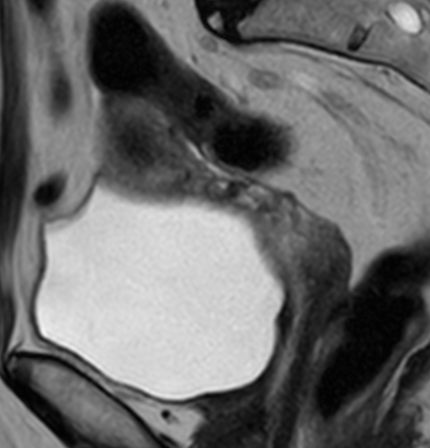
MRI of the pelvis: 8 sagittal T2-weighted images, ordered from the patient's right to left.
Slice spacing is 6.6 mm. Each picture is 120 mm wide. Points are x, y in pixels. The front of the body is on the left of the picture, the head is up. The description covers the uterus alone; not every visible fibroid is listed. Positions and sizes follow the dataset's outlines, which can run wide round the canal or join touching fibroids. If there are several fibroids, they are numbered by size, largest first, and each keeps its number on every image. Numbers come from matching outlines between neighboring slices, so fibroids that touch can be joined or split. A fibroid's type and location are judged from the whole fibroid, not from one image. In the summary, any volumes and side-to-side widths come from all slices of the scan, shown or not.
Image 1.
The plane lies through the right lateral part of the uterus. At least one fibroid is seen. Fibroid 1 at (132, 137): 14 x 11 mm, T2 hypointense to the myometrium.
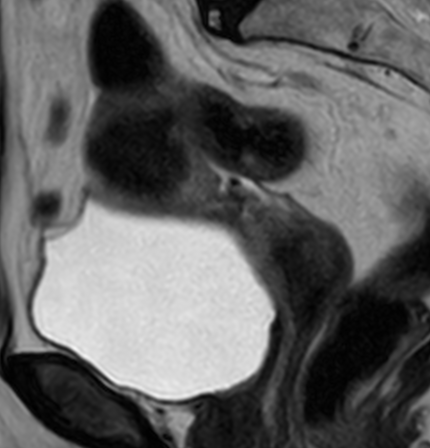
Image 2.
The slice passes through the myometrium beside the endometrial canal. One fibroid is recorded on this image. Fibroid 1 at (137, 155): 30 x 26 mm, intramural/subserosal, T2 hypointense to the myometrium.
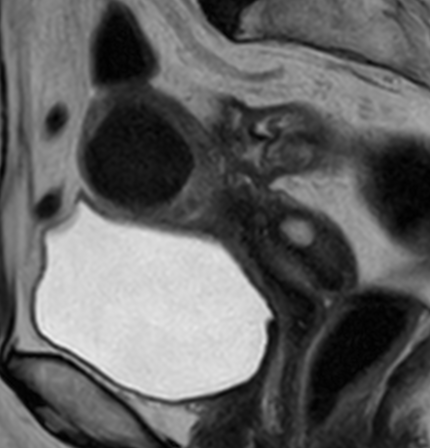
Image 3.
This image runs through the cervix and its canal but beside the endometrium. At least one fibroid is seen. Fibroid 1 at (136, 157): 31 x 28 mm, intramural/subserosal, T2 hypointense to the myometrium. A 10 mm nabothian cyst is seen.
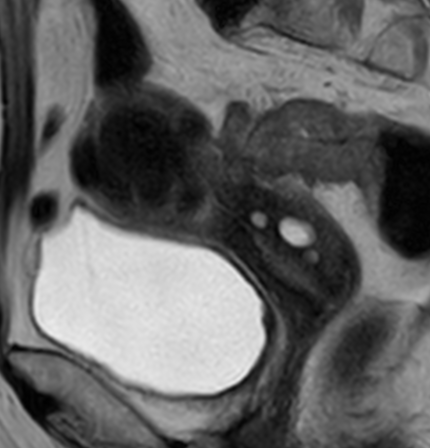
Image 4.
This image runs along the endocervical canal and up the endometrial canal. This slice shows at least three fibroids. Fibroid 1 at (139, 162): 33 x 29 mm, intramural/subserosal, T2 hypointense to the myometrium. Fibroid 4 at (193, 200): 10 x 7 mm. Fibroid 6 at (193, 125): 9 x 8 mm, intramural/subserosal. There are nabothian cysts, up to 11 mm.
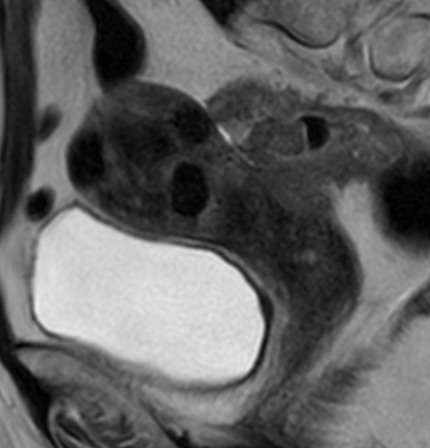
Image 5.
This image runs through the myometrium beside the endometrial canal. At least five fibroids are seen. Fibroid 1 at (143, 145): 21 x 17 mm, T2 hypointense to the myometrium. Fibroid 2 at (129, 198): 17 x 11 mm, intramural. Fibroid 3 at (84, 153): 16 x 14 mm, intramural/subserosal, T2 hypointense to the myometrium. Fibroid 4 at (189, 194): 16 x 12 mm, T2 hypointense to the myometrium. Fibroid 6 at (194, 127): 13 x 9 mm, intramural/subserosal, T2 hypointense to the myometrium. This slice cuts fibroid 1 off-center.
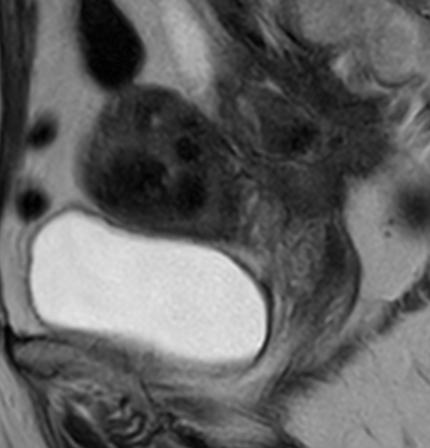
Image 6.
This image runs through the left lateral part of the uterus. At least five fibroids are seen. Fibroid 2 at (130, 182): 23 x 19 mm, intramural, T2 hypointense to the myometrium. Fibroid 4 at (189, 194): 14 x 9 mm, T2 hypointense to the myometrium. Fibroid 5 at (155, 114): 14 x 13 mm, intramural. Fibroid 6 at (191, 125): 7 x 5 mm. Fibroid 7 at (187, 152): 8 x 7 mm, intramural.
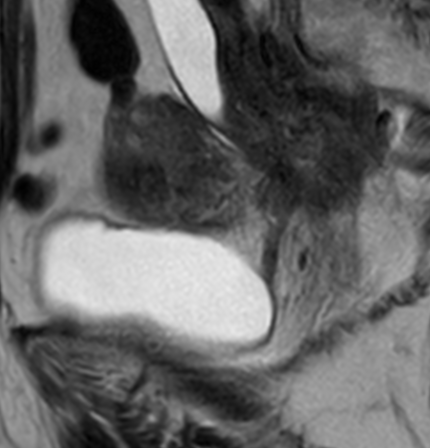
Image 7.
The slice passes through the left lateral part of the uterus, away from the endometrium. At least one fibroid is seen. Fibroid 2 at (134, 184): 22 x 16 mm, intramural, T2 hypointense to the myometrium.
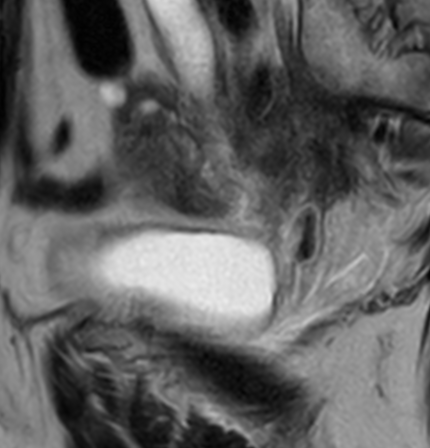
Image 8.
The plane lies through the left lateral part of the uterus.
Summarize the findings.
- Uterine size with any fibroids: about 89 x 39 x 53 mm, 90 mL.
- At least seven fibroids are recorded.
- Fibroid 1, the largest (image 4): 33 x 29 x 33 mm, intramural/subserosal, T2 hypointense to the myometrium.
- Fibroid 2 (image 6): 23 x 19 mm, intramural, T2 hypointense to the myometrium.
- Fibroid 3 (image 5): 16 x 14 mm, intramural/subserosal, T2 hypointense to the myometrium.
- Total fibroid volume is about 24 mL.
- Nabothian cysts are present, up to 11 mm.